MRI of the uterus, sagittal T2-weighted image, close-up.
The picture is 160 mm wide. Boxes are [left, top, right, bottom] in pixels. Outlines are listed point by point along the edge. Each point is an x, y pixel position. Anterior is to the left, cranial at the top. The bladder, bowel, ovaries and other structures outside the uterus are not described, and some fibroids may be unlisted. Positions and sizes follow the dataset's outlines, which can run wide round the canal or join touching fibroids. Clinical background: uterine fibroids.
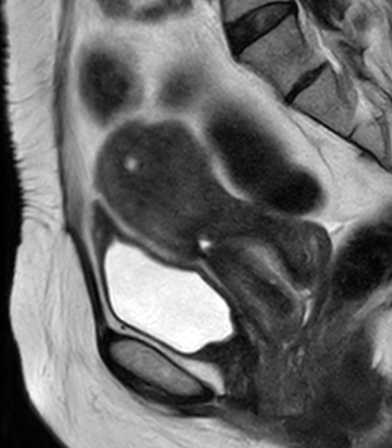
Level: along the endocervical canal and up the endometrial canal. The uterus is anteverted. At least two nabothian cysts are seen, the largest 3 mm.
The whole uterus occupies outline 131,121 182,122 227,193 307,238 315,272 300,326 289,342 265,339 202,258 180,257 114,215 99,193 99,158 108,138.
The endometrial and endocervical canal occupies outline 228,238 249,238 271,245 277,251 291,280 309,287 309,290 307,287 303,290 309,295 303,302 304,308 301,320 300,315 296,314 292,300 275,284 275,279 269,279 231,244 221,244.
The endometrium (part 1) is seen at box [126, 157, 138, 169].
Endometrium (part 2): box [199, 239, 210, 249].
Nabothian cyst 1 occupies box [269, 280, 275, 284].
Nabothian cyst 2 occupies box [304, 289, 309, 294].